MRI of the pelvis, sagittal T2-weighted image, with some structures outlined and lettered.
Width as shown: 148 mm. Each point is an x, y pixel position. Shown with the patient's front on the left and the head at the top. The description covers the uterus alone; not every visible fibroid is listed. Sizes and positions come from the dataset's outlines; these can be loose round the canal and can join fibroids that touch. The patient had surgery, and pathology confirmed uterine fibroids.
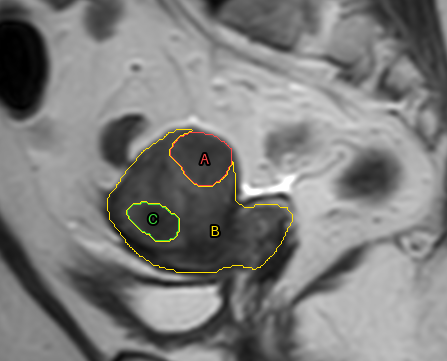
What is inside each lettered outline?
A: fibroid 1
B: myometrium
C: fibroid 2
The plane lies through the myometrium beside the endometrial canal. At least two fibroids are seen. Fibroid 1 at (205, 160): 2.1 x 1.8 cm, intramural/subserosal, T2 isointense to the myometrium. Fibroid 2 at (157, 221): 1.9 x 1.2 cm, intramural.